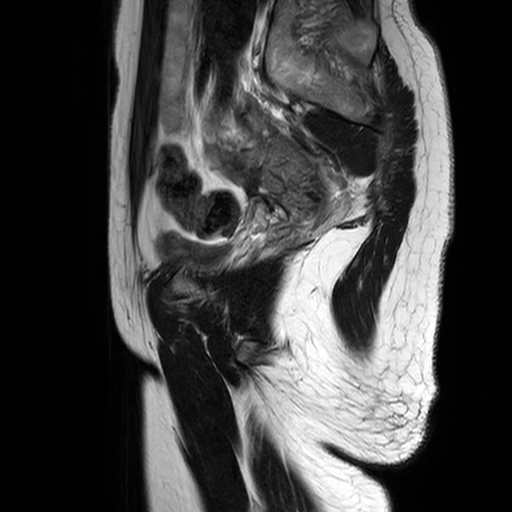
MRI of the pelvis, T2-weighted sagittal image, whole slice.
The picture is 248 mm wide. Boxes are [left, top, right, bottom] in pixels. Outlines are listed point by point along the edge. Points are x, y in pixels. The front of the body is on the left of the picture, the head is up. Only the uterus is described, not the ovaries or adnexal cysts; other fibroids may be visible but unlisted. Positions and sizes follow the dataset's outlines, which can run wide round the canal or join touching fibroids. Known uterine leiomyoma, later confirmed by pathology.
This image runs through the lateral part of the uterus, away from the endometrium.
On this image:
- Whole uterus: box [260, 140, 327, 220]